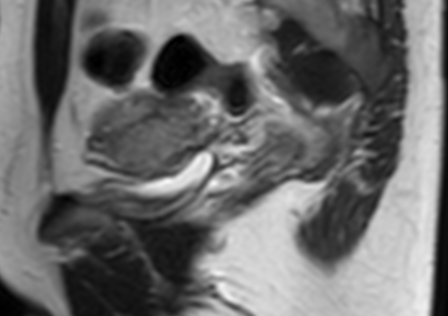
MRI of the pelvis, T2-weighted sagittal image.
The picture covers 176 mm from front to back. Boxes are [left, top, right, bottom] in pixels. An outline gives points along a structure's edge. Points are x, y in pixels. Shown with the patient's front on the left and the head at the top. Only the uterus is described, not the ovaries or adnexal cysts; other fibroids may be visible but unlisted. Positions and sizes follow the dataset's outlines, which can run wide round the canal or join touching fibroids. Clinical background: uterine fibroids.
Level: through the lateral part of the uterus, away from the endometrium.
The whole uterus is seen at box [88, 94, 210, 170].